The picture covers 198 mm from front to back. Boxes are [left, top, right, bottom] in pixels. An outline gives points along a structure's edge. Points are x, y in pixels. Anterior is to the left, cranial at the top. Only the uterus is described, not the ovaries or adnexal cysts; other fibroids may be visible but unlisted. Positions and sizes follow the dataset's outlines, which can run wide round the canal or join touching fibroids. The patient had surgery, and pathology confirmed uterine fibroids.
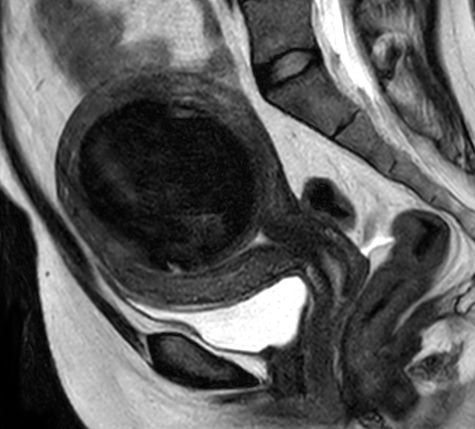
Pelvic MRI, T2-weighted sagittal image, cropped.
Findings: This image runs through the endometrial and endocervical canals. Anteverted uterus. Size of the uterus in this plane: 13.9 x 9.6 cm, leiomyomas included. An 8.0 x 7.0 cm leiomyoma is seen in the posterior body. It is hypointense to the myometrium on T2.
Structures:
- Uterus: box [55, 71, 361, 327]
- Endocervical canal: outline 323,249 328,250 336,257 344,268 340,289 340,296 343,301 337,308 333,297 331,276 323,266 323,255 321,251
- Endometrial canal: outline 261,228 262,234 267,239 277,244 264,243 254,245 221,266 204,271 201,273 167,275 145,269 136,264 139,264 156,272 194,272 219,262 229,255 247,247 256,238
- Leiomyoma: box [75, 103, 254, 271]
Impression: Uterine leiomyoma, 8.0 x 7.0 cm in this plane.